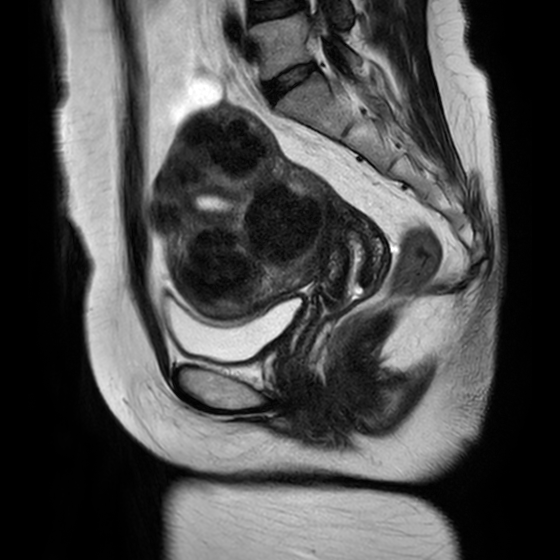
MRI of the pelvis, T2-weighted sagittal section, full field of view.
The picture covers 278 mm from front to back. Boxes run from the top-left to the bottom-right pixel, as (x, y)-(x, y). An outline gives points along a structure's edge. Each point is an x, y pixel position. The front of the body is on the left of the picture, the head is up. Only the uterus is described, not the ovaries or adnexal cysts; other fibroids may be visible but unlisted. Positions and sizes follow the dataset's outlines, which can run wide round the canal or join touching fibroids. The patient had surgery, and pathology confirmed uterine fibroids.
The plane lies along the endocervical canal and up the endometrial canal. Anteverted uterus. Five fibroids are recorded on this image. Fibroid 1: 4.0 x 3.9 cm. Fibroid 2: 4.3 x 3.8 cm, intramural, in the anterior body. Fibroid 3: 4.1 x 3.1 cm, in the posterior body just below the fundus. Fibroid 4: 2.4 x 1.6 cm, in the fundus. Fibroid 5: 1.8 x 1.8 cm, intramural/subserosal, in the anterior fundus. All are hypointense to the myometrium on T2.
The uterus lies at box (149, 104)-(390, 320).
The endocervical canal occupies box (344, 232)-(364, 299).
The endometrial canal lies at box (191, 193)-(233, 211).
Fibroid 1 lies at box (245, 184)-(322, 263).
Fibroid 2: box (180, 226)-(263, 303).
Fibroid 3 occupies box (185, 119)-(265, 179).
Fibroid 4 is seen at box (154, 157)-(200, 191).
Fibroid 5: box (149, 201)-(180, 233).